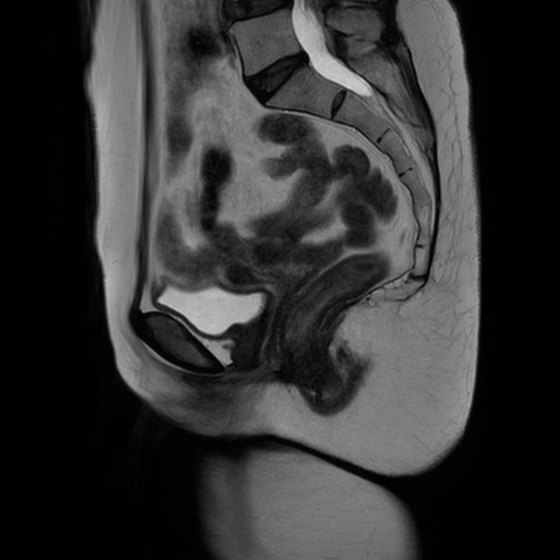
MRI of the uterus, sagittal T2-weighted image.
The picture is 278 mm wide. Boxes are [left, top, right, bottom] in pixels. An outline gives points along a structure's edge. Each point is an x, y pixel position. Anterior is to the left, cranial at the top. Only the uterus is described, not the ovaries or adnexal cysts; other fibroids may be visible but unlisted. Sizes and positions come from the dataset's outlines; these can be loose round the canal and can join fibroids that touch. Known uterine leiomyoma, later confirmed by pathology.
The plane lies through the lateral part of the uterus, away from the endometrium. At least two myomas are seen. Myoma 1: 17 x 12 mm. Myoma 2: 14 x 14 mm. Both are T2 hypointense to the myometrium.
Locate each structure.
The whole uterus occupies box [225, 236, 287, 285].
Myoma 1 occupies box [225, 263, 256, 285].
Myoma 2 occupies box [254, 242, 280, 265].